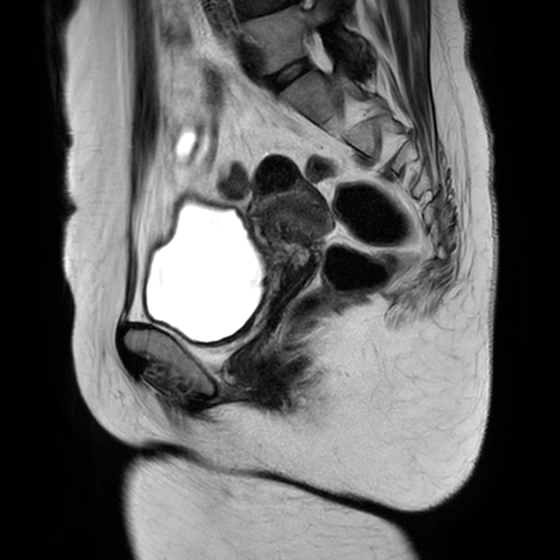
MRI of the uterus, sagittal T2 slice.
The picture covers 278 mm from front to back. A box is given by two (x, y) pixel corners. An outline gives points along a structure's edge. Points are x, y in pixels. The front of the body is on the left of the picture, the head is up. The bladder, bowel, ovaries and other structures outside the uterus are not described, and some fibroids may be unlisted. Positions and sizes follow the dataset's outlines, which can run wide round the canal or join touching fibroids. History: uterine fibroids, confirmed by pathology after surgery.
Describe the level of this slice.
The plane lies through the lateral part of the uterus.
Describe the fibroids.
A 26 x 20 mm subserosal myoma is seen at (276, 173). More than half of it projects beyond the myometrium. It is hypointense to the myometrium on T2.
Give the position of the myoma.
Box (253, 154)-(300, 193).